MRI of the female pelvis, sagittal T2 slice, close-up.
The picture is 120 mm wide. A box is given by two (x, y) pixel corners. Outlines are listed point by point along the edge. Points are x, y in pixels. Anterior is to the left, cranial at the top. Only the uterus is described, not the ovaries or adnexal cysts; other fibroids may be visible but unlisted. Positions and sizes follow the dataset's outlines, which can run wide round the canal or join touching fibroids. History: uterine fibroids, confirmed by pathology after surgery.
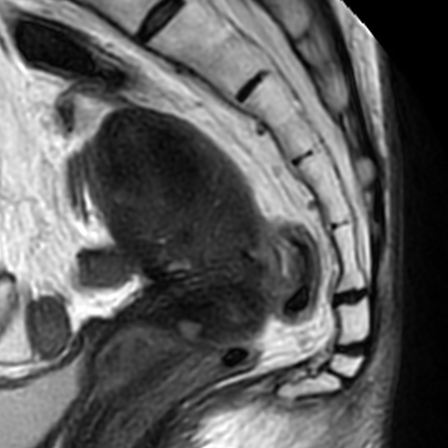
The slice passes through the lateral part of the uterus, away from the endometrium. There is a nabothian cyst of 7 mm.
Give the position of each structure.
The uterus with any fibroids lies at box (92, 112)-(262, 342).
Nabothian cyst: box (177, 320)-(201, 337).